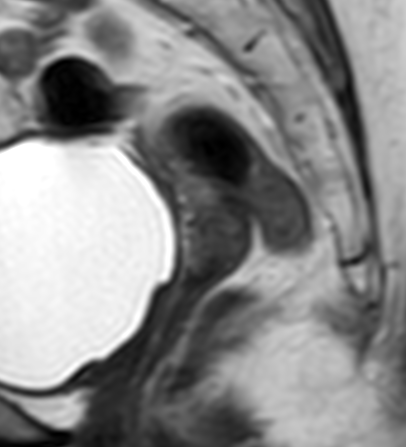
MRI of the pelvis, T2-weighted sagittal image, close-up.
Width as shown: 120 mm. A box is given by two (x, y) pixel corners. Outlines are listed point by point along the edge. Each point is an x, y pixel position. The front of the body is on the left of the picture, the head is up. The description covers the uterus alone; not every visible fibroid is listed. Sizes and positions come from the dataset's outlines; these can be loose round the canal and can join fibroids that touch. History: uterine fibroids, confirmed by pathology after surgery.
Level: through the myometrium beside the endometrial canal.
The uterus lies at outline (140, 133) (171, 176) (202, 200) (229, 207) (243, 222) (246, 229) (241, 253) (224, 272) (214, 272) (202, 279) (198, 279) (190, 272) (183, 217) (174, 186) (145, 157).